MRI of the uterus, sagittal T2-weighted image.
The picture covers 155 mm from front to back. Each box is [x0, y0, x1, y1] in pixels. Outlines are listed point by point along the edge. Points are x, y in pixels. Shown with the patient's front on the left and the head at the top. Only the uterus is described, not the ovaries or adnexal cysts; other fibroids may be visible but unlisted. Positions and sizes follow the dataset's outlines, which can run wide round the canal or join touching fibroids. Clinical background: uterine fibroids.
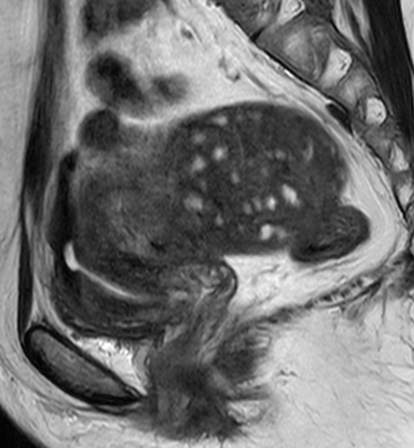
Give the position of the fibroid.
Box [190, 103, 345, 243].
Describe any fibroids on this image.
A subserosal fibroid measures 63 x 56 mm. More than half of it projects beyond the myometrium. It is about isointense to the myometrium on T2.
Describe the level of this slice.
The plane lies through the endometrial canal.